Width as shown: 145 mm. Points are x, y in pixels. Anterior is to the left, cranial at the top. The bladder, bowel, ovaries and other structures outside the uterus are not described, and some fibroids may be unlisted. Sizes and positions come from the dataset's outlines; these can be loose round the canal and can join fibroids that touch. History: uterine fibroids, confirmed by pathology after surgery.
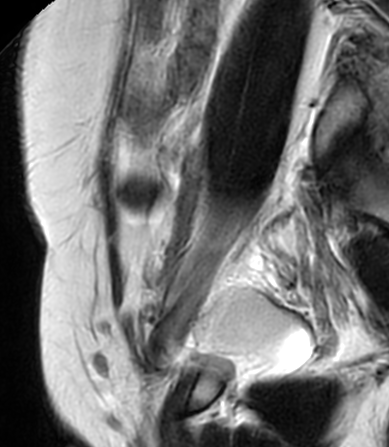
MRI of the uterus, sagittal T2-weighted image, close-up.
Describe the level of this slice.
Level: through a fibroid, away from the endometrium.
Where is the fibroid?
(138, 191).
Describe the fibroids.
There is a 1.7 x 1.6 cm fibroid at (138, 191). This slice cuts it off-center.